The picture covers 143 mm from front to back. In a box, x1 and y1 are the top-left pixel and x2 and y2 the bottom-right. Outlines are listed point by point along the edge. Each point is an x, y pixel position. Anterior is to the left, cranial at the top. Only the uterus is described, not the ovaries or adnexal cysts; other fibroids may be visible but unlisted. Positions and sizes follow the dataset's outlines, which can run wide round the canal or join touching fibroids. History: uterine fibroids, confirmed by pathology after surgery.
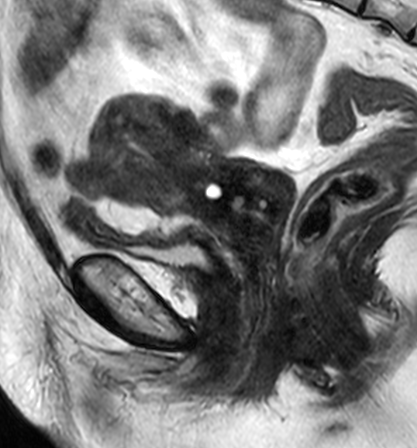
MRI of the female pelvis, sagittal T2 slice, cropped.
The plane lies through the endocervical canal and the edge of the endometrial canal. There are nabothian cysts, up to 6 mm.
Structures:
- Uterus: outline 127,96 158,96 178,111 190,111 224,161 244,161 292,182 271,230 273,238 257,261 226,247 197,216 158,216 147,206 120,204 99,185 90,162 93,126 114,97
- Endocervical canal: outline 237,197 242,197 242,203 240,206 242,209 254,210 261,213 273,227 271,227 262,218 255,214 240,213 234,209 233,203
- Endometrium: outline 130,142 133,142 134,144 135,144 141,149 142,149 151,158 148,155 147,155 145,154 138,151 135,148 134,148 130,144
- Nabothian cyst 1: box x1=206 y1=184 x2=222 y2=198
- Nabothian cyst 2: box x1=261 y1=201 x2=265 y2=207